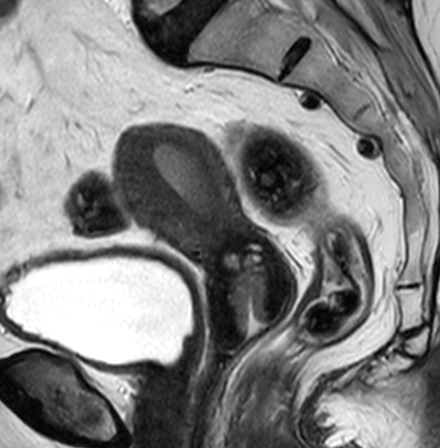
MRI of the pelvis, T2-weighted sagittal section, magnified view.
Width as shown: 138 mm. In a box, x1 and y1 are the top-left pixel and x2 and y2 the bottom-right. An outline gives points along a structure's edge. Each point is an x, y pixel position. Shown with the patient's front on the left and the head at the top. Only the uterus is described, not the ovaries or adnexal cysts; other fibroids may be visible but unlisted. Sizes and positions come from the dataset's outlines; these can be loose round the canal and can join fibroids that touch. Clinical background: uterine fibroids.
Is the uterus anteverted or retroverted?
Anteverted uterus.
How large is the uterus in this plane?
In this plane the uterus measures 77 x 38 mm, fibroids included.
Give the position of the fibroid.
Outline 142,209 164,209 184,217 201,237 204,254 198,258 184,249 167,232 144,220 139,214.
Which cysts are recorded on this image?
There are nabothian cysts, up to 6 mm.